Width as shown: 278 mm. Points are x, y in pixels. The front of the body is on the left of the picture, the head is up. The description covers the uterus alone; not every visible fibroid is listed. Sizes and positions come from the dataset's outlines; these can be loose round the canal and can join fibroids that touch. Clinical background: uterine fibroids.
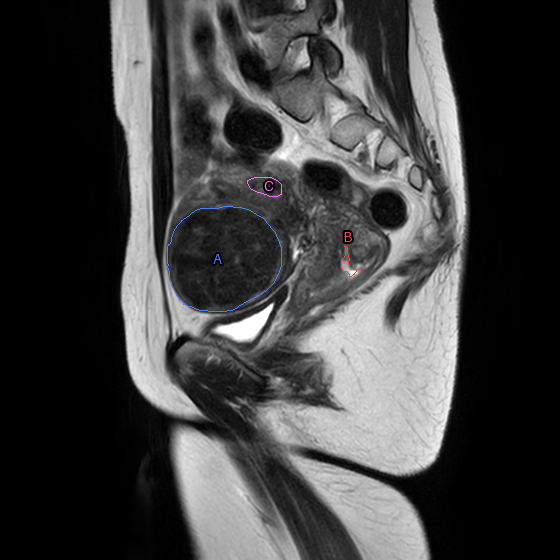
MRI of the female pelvis, T2-weighted sagittal section, with lettered outlines.
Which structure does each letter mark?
A: leiomyoma 1
B: endocervical canal
C: leiomyoma 2
Level: through the endocervical canal and the edge of the endometrial canal. This slice shows at least two leiomyomas. Leiomyoma 1 at (218, 259): 59 x 54 mm, intramural/subserosal, in the anterior uterine body, T2 hypointense to the myometrium. Leiomyoma 2 at (269, 186): 19 x 10 mm, intramural.